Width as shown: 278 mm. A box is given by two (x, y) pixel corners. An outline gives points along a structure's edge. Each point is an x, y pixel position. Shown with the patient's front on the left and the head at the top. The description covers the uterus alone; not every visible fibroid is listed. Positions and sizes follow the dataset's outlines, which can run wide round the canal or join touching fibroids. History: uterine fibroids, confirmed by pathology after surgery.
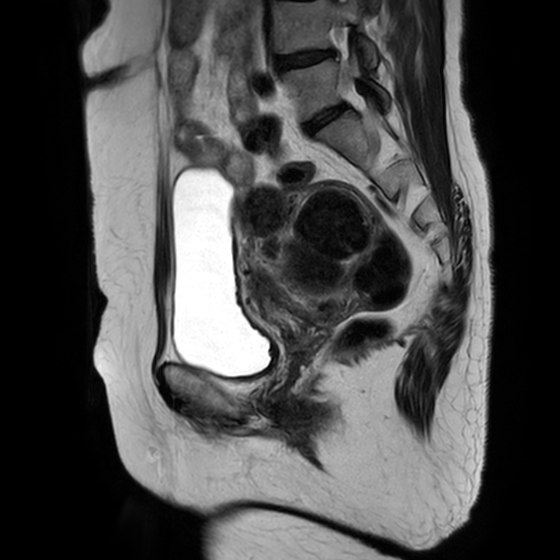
Pelvic MRI, sagittal T2-weighted image.
The plane lies through the lateral part of the uterus. At least six fibroids are seen. Fibroid 1: 39 x 32 mm, intramural. Fibroid 2: 40 x 28 mm. Fibroid 3: 35 x 25 mm. Fibroid 4: 26 x 22 mm. Fibroid 5: 13 x 10 mm, intramural. Fibroid 6: 10 x 8 mm, intramural. All are hypointense to the myometrium on T2.
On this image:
- Uterus: outline (330, 179) (366, 196) (404, 244) (410, 278) (401, 302) (388, 308) (357, 309) (329, 325) (300, 317) (269, 293) (258, 309) (244, 306) (233, 206) (236, 193) (251, 185) (282, 190) (286, 185)
- Fibroid 1: outline (319, 190) (343, 193) (359, 204) (369, 220) (367, 247) (339, 260) (299, 242) (297, 215)
- Fibroid 2: outline (388, 230) (404, 244) (410, 262) (410, 278) (399, 304) (376, 309) (370, 307) (356, 289) (355, 275) (360, 266) (370, 259) (378, 240)
- Fibroid 3: outline (291, 242) (342, 265) (344, 278) (339, 288) (318, 296) (287, 283) (282, 277) (288, 261) (283, 249)
- Fibroid 4: outline (259, 185) (277, 189) (282, 201) (282, 227) (271, 234) (260, 234) (243, 221) (247, 194)
- Fibroid 5: box (262, 238)-(279, 260)
- Fibroid 6: box (318, 299)-(336, 316)